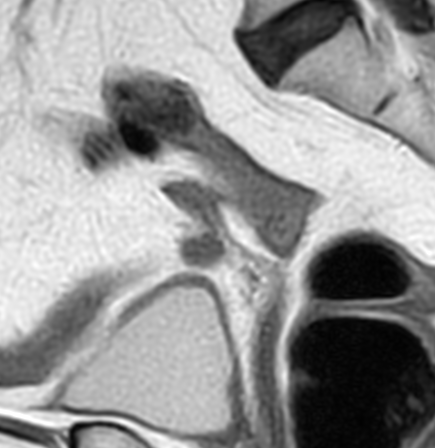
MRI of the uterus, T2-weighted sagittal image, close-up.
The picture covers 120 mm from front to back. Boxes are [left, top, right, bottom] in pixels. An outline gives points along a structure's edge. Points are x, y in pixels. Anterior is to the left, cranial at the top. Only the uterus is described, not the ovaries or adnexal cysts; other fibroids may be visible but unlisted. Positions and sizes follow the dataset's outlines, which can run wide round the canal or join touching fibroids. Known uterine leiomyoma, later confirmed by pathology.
The slice passes through the lateral part of the uterus, away from the endometrium.
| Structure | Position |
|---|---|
| whole uterus | outline 173,182 196,182 207,186 214,191 216,202 202,211 189,209 164,189 164,184 |